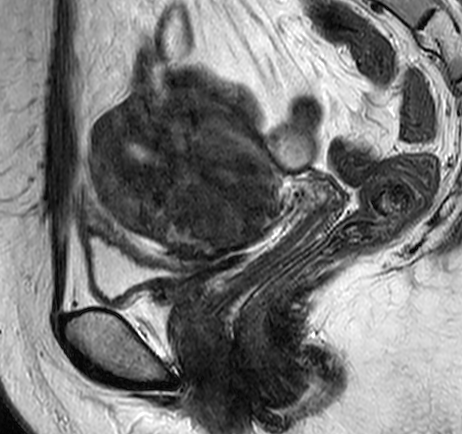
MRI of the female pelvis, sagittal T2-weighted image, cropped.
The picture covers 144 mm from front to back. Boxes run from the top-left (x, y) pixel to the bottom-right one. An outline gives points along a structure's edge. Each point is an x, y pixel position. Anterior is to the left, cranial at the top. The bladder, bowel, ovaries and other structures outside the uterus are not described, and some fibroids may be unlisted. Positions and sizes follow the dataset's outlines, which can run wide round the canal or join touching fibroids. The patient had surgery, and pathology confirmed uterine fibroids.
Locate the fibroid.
Box (144, 121) to (274, 252).
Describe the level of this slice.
Level: through the endometrial canal.
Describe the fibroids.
There is a 4.3 x 4.0 cm fibroid. It is T2 isointense to the myometrium.
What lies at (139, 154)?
Endometrium.